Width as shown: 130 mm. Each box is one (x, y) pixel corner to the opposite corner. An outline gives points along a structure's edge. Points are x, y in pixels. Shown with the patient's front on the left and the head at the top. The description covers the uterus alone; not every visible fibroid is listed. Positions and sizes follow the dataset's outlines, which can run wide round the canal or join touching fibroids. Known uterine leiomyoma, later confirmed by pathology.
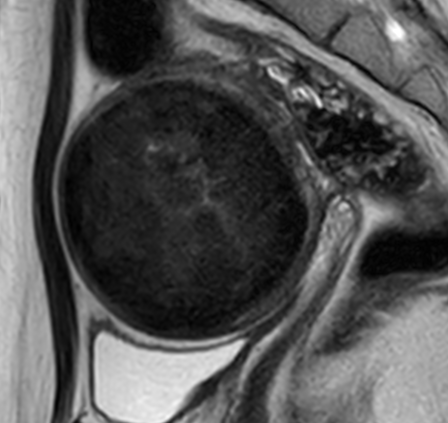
MRI of the uterus, T2-weighted sagittal section, magnified view.
This image runs through the lateral part of the uterus, away from the endometrium. There is a 7.2 x 6.7 cm intramural/subserosal fibroid. It is T2 hypointense to the myometrium.
Uterus: box (59, 65) to (326, 340).
Fibroid: box (66, 83) to (306, 329).